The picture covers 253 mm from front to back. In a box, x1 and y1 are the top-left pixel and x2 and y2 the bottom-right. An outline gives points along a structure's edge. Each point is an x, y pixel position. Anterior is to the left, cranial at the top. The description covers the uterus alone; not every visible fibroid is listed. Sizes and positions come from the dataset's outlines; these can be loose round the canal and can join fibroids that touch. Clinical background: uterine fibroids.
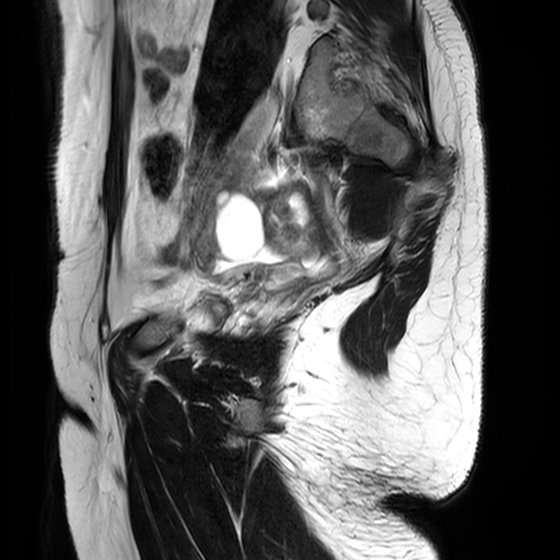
MRI of the uterus, sagittal T2-weighted image, whole slice.
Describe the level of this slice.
The plane lies through a fibroid, away from the endometrium.
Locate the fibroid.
Box x1=264 y1=181 x2=318 y2=255.
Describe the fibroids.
A 3.5 x 3.0 cm fibroid is seen. It is larger on neighboring slices. It has heterogeneous T2 signal.